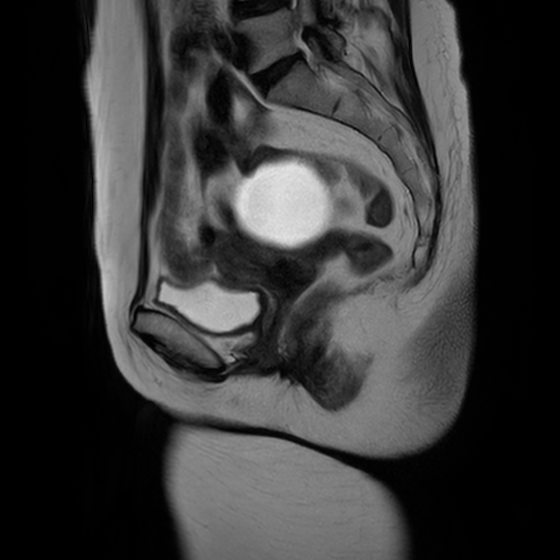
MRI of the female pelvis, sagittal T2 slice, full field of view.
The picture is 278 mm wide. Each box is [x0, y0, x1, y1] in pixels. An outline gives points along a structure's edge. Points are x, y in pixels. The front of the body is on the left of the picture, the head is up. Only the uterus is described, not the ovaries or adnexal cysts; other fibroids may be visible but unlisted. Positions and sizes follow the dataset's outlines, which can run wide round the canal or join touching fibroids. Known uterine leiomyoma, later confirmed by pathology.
This image runs through the uterine canal.
The uterus is seen at outline 235,230 263,247 304,254 312,262 313,274 297,283 290,294 226,279 216,268 213,248.
Uterine canal: outline 240,258 242,258 246,262 260,267 260,269 248,266 242,262.